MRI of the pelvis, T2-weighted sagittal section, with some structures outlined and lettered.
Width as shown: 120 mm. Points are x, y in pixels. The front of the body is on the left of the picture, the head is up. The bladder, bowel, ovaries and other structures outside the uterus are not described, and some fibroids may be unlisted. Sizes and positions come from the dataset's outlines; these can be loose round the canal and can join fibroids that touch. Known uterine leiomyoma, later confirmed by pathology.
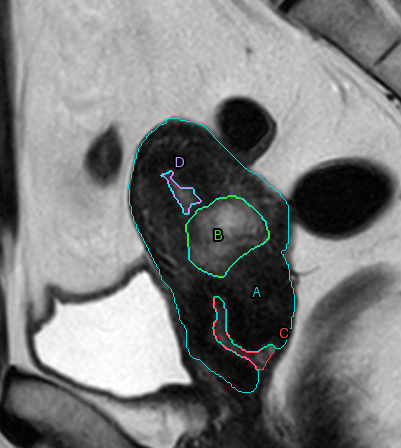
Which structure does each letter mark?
A: myometrium and cervical stroma
B: myoma
C: endocervical canal
D: endometrial canal
The slice passes through the endometrial and endocervical canals. In this plane the uterus measures 86 x 46 mm, myomas included. There is a 26 x 22 mm myoma at (219, 234). It is heterogeneous on T2, with areas of lower and higher signal.